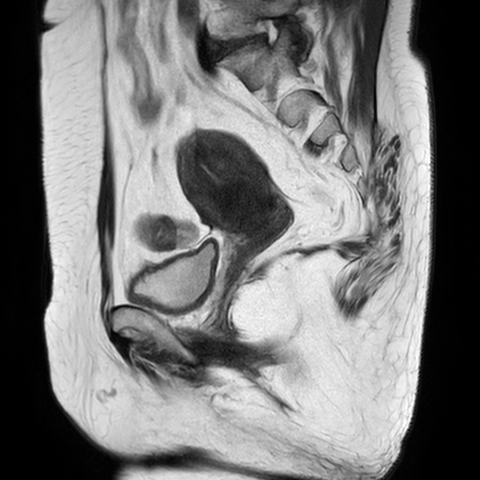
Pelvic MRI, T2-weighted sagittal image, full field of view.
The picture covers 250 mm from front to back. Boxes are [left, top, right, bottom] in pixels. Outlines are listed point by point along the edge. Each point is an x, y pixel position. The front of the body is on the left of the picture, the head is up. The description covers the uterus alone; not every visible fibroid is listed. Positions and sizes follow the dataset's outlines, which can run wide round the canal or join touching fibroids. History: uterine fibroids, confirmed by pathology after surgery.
The slice passes through the myometrium, at the margin of the endometrial canal. A 2.6 x 2.3 cm fibroid is seen. It is hypointense to the myometrium on T2.
The uterus occupies box [176, 129, 280, 235].
The endometrial canal occupies outline 199,164 203,164 207,167 218,179 217,180 213,180 211,177 202,169.
Fibroid: box [210, 179, 255, 217].